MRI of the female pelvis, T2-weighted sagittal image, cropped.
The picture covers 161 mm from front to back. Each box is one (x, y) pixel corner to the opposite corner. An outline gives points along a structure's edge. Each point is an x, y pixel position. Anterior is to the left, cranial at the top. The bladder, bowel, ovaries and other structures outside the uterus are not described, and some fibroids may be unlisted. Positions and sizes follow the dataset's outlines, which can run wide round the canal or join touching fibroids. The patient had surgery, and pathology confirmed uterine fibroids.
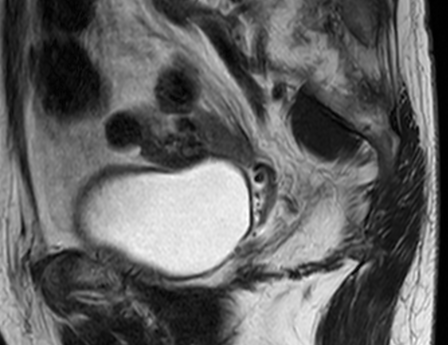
Level: through the lateral part of the uterus.
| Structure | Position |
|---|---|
| uterus | outline 187,118 199,122 206,132 207,152 203,159 184,165 161,167 144,157 145,145 160,128 |